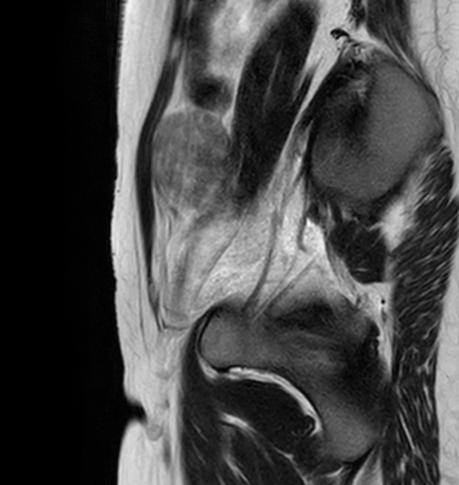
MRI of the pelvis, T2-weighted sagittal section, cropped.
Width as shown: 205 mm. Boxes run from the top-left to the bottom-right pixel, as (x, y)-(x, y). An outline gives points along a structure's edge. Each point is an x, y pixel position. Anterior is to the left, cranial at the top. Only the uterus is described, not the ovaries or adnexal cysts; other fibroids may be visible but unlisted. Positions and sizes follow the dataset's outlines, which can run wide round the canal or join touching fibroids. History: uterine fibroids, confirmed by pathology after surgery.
The slice passes through fibroid tissue at the edge of the uterus. There is a 43 x 34 mm myoma.